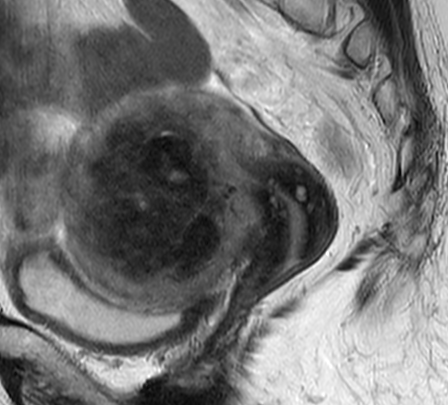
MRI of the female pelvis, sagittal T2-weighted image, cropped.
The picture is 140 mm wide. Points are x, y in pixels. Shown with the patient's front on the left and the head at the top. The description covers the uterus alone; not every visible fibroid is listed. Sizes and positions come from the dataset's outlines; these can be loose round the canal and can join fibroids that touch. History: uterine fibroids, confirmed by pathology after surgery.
The slice passes through the uterine canal. There is a 5.5 x 5.1 cm leiomyoma. It is T2 hypointense to the myometrium. At least four nabothian cysts are seen, the largest 5 mm.